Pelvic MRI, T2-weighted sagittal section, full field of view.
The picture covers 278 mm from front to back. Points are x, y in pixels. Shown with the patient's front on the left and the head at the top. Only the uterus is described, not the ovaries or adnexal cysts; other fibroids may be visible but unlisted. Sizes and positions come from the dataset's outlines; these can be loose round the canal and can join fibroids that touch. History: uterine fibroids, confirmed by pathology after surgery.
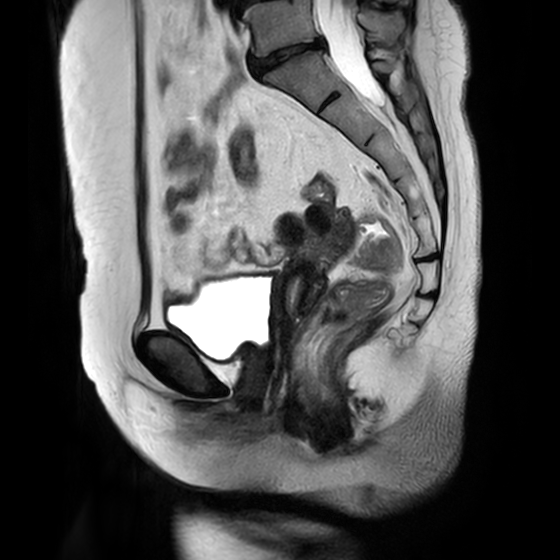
Findings: This image runs through the cervix and its canal but beside the endometrium. At least two fibroids are seen. Fibroid 1: 1.9 x 1.8 cm, heterogeneous T2 signal. Fibroid 2: 1.7 x 1.2 cm, intramural/subserosal, T2 hypointense to the myometrium.
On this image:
- Myometrium: (319, 252)
- Endocervical canal: (296, 287)
- Fibroid 1: (288, 227)
- Fibroid 2: (314, 217)
Impression: Uterine fibroids; the largest on this image measures 1.9 x 1.8 cm.